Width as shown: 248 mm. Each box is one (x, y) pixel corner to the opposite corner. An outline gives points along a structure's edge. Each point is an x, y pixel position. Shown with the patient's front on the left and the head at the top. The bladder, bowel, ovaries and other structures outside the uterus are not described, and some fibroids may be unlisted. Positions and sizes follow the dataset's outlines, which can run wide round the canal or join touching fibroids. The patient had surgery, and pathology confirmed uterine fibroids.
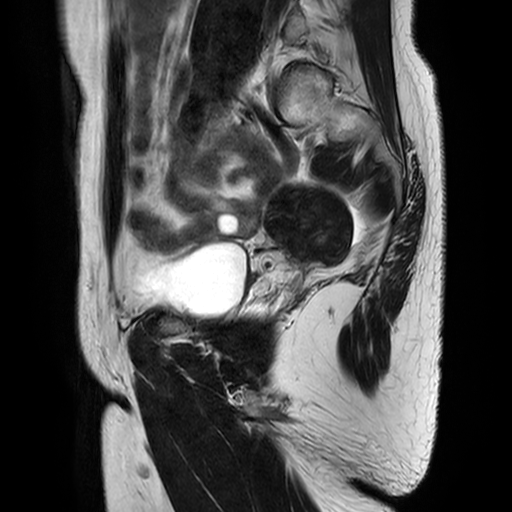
MRI of the pelvis, sagittal T2 slice.
The plane lies through fibroid tissue at the edge of the uterus. A myoma measures 4.5 x 4.1 cm. It is T2 hypointense to the myometrium.
[{"name": "myoma", "at": "box (264, 184) to (352, 265)"}]